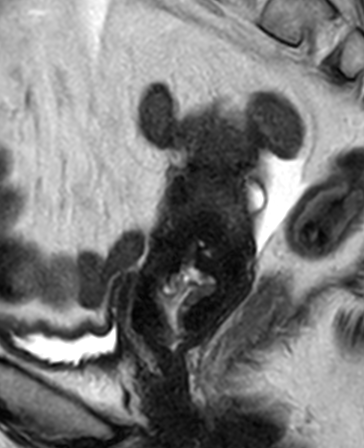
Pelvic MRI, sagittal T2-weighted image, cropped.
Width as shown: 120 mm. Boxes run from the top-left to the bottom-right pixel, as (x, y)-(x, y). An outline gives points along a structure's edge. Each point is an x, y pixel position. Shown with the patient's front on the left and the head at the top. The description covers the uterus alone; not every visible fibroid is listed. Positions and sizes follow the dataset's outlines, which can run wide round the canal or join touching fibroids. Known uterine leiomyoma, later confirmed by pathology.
This image runs through the cervix and its canal but beside the endometrium. Two fibroids are recorded on this image. Fibroid 1: 11 x 7 mm, intramural. Fibroid 2: 9 x 7 mm, intramural.
The uterus occupies outline (213, 103) (241, 113) (259, 136) (256, 160) (243, 180) (255, 246) (252, 273) (201, 341) (151, 348) (134, 327) (133, 308) (172, 128) (189, 110).
The endocervical canal occupies outline (192, 241) (192, 265) (195, 270) (208, 274) (214, 282) (214, 288) (195, 300) (181, 314) (181, 327) (195, 333) (169, 350) (160, 342) (167, 344) (169, 339) (167, 327) (158, 318) (164, 311) (158, 306) (154, 293) (161, 279) (167, 280) (178, 270).
Fibroid 1: box (152, 220)-(174, 249).
Fibroid 2: box (167, 176)-(186, 202).